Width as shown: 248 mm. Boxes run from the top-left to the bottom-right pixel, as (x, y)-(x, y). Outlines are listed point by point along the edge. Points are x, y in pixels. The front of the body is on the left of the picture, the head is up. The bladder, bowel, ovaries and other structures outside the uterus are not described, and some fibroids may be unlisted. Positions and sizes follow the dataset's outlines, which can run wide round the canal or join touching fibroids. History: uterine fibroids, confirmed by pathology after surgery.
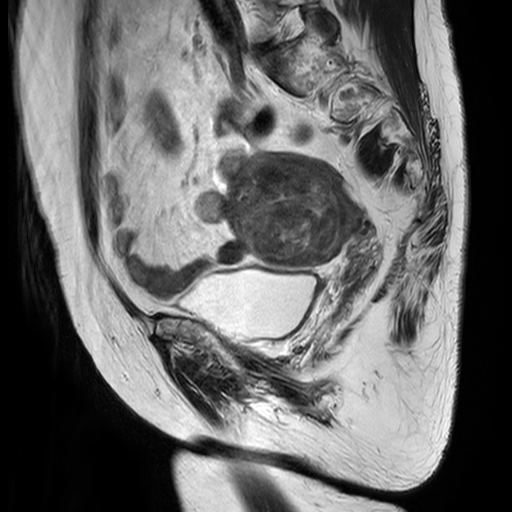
MRI of the pelvis, T2-weighted sagittal section, full field of view.
The plane lies through the lateral part of the uterus. There is a 56 x 54 mm leiomyoma. It is about isointense to the myometrium on T2.